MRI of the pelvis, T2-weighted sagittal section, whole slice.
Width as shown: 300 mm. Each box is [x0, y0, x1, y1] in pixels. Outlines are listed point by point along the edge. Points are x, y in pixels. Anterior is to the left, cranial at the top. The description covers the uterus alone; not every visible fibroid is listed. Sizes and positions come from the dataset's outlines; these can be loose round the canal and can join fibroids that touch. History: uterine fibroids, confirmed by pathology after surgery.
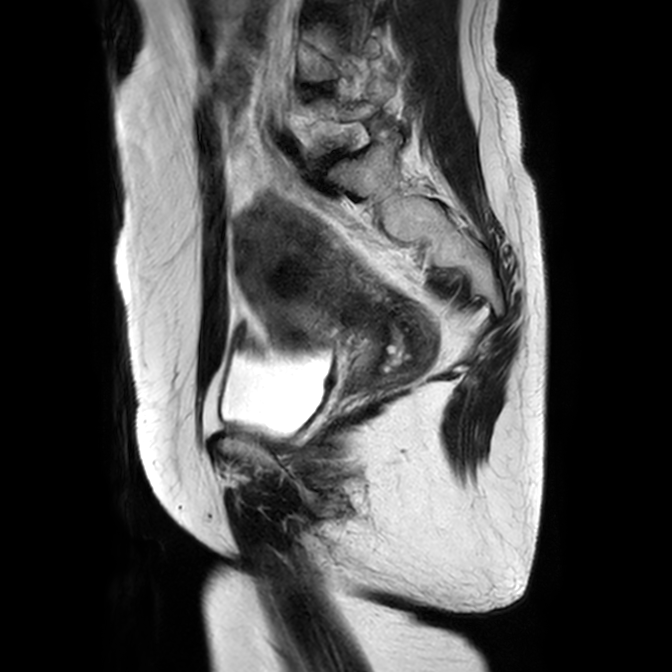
This image runs through the cervix and its canal but beside the endometrium. This slice shows at least five leiomyomas. Leiomyoma 1 at (292, 279): 2.0 x 2.0 cm, T2 hypointense to the myometrium. Leiomyoma 2 at (299, 233): 2.0 x 0.8 cm, intramural, T2 hypointense to the myometrium. Leiomyoma 3 at (294, 338): 1.5 x 0.9 cm, T2 hypointense to the myometrium. Leiomyoma 4 at (246, 248): 1.0 x 0.8 cm, intramural, T2 hypointense to the myometrium. Leiomyoma 5 at (240, 267): 7 x 6 mm, intramural/subserosal. At least four nabothian cysts are seen, the largest 5 mm.